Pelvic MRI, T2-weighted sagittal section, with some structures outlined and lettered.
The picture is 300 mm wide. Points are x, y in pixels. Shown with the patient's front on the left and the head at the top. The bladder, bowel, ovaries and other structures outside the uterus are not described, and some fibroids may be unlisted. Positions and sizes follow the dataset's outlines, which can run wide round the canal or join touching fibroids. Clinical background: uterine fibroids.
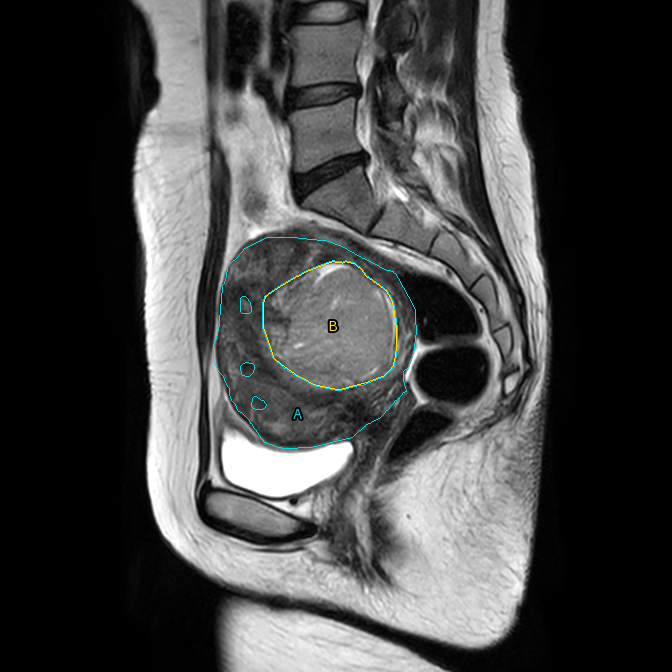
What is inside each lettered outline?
A: myometrium
B: fibroid 1
Level: through the edge of the endometrial canal. This slice shows at least three fibroids. Fibroid 1 at (333, 326): 65 x 57 mm, intermediate T2 signal. Fibroid 2 at (247, 369): 7 x 6 mm, intramural. Fibroid 3 at (257, 403): 7 x 5 mm, intramural.